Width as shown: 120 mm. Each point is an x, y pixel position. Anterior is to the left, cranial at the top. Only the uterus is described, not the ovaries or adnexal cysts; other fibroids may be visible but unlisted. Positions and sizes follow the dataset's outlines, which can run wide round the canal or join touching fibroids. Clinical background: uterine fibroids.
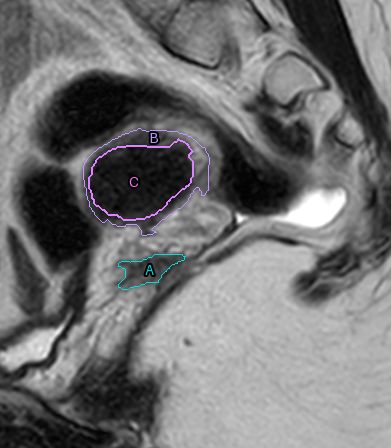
MRI of the pelvis, sagittal T2 slice, with lettered outlines.
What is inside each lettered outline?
A: myometrium
B: myometrium
C: leiomyoma
Level: through the lateral part of the uterus, away from the endometrium. There is a 3.4 x 2.4 cm intramural/subserosal leiomyoma. It bulges the serosal contour. On T2 it is hypointense relative to the myometrium.